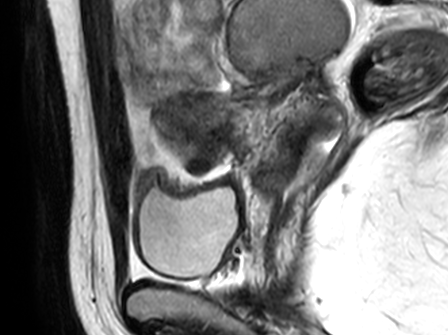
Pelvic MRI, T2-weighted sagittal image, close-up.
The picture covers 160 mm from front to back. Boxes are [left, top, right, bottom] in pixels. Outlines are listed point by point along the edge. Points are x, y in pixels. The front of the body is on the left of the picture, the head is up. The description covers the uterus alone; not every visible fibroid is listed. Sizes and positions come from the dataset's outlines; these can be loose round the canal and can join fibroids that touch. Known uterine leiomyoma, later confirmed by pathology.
Level: through the lateral part of the uterus. A leiomyoma at (198, 168) measures 8 x 6 mm.